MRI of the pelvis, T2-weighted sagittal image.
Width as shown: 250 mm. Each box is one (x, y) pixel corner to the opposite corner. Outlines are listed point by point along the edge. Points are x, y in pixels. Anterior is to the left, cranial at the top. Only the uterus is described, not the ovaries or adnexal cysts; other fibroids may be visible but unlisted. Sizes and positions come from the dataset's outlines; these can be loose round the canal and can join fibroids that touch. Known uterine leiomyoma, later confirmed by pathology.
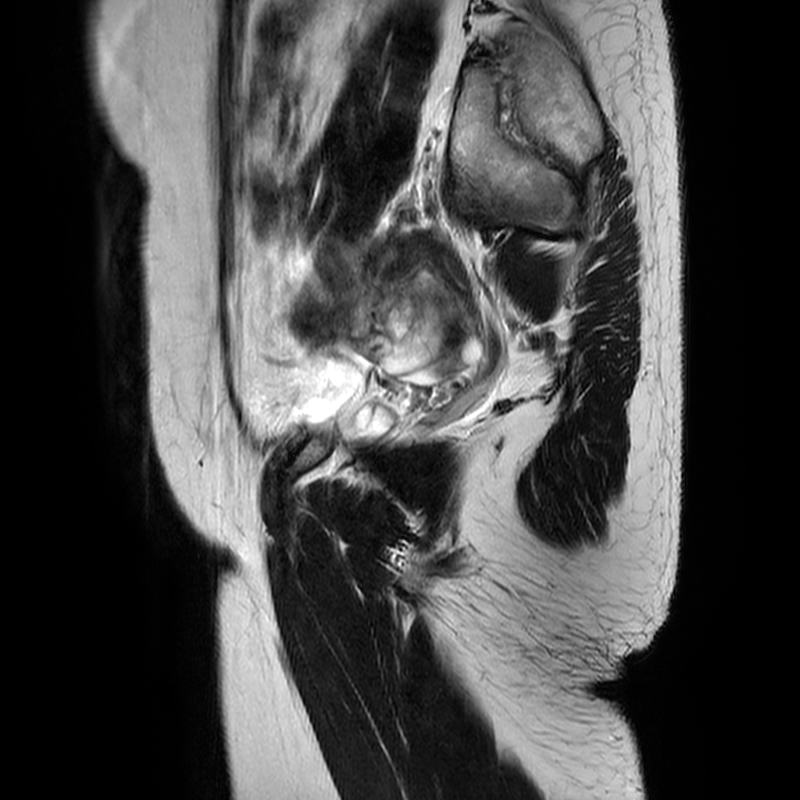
The slice passes through the lateral part of the uterus. This slice shows at least two fibroids. Fibroid 1 at (315, 326): 1.8 x 1.5 cm, T2 hypointense to the myometrium. Fibroid 2 at (453, 335): 8 x 8 mm. Fibroid 1 is larger on neighboring slices.